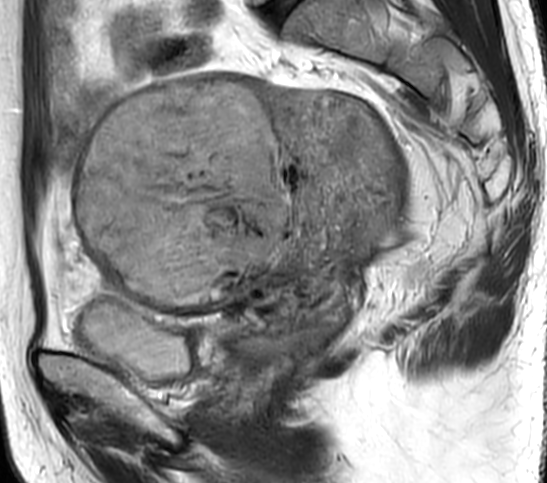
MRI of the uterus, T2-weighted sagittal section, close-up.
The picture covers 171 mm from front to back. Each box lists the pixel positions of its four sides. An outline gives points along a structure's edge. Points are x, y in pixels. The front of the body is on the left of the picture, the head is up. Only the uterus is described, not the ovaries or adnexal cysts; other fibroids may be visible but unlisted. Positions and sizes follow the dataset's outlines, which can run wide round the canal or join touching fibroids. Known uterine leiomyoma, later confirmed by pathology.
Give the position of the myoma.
Box left=76, top=81, right=290, bottom=304.
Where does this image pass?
The plane lies through the lateral part of the uterus.
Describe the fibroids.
An intramural/subserosal myoma measures 72 x 68 mm. It bulges the serosal contour.